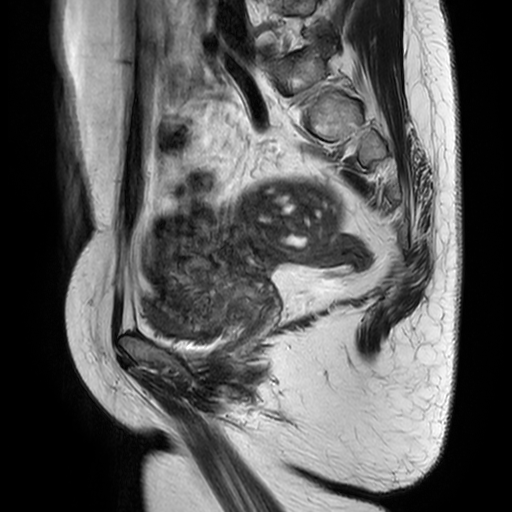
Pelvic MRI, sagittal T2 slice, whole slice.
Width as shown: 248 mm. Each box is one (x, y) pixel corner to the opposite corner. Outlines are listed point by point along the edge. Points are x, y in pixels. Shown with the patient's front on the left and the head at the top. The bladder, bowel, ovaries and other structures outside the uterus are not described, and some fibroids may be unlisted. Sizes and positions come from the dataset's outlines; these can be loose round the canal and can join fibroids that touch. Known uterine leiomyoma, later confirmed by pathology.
The slice passes through the lateral part of the uterus. A subserosal myoma measures 5.2 x 3.9 cm. It is heterogeneous on T2, with areas of lower and higher signal.
Positions:
- Uterus with any fibroids: outline 289,177 330,184 339,194 343,217 328,246 311,254 290,254 261,280 265,294 253,317 230,325 203,325 149,295 143,284 142,250 155,220 179,208 232,200 262,180
- Myoma: outline 289,177 325,181 339,194 340,227 329,245 315,253 286,254 254,242 237,216 240,199 253,185